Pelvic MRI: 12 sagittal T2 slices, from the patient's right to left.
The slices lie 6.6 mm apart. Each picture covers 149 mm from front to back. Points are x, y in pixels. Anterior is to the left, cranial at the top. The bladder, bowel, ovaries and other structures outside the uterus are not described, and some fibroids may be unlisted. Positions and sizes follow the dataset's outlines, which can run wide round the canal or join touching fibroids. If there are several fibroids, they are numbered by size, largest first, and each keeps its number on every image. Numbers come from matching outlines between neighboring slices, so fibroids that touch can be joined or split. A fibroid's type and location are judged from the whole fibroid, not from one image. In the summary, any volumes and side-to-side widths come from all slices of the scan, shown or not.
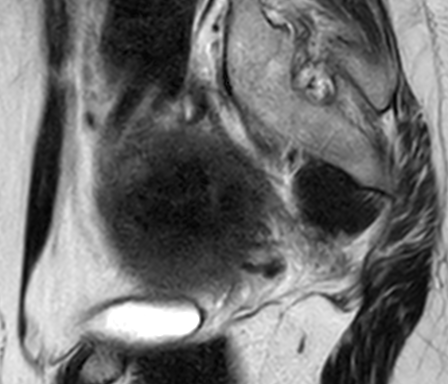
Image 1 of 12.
The plane lies through the right lateral part of the uterus. At least one fibroid is seen. Fibroid 1: 42 x 27 mm, T2 hypointense to the myometrium. Points: myometrium (174, 261), fibroid 1 (184, 199).
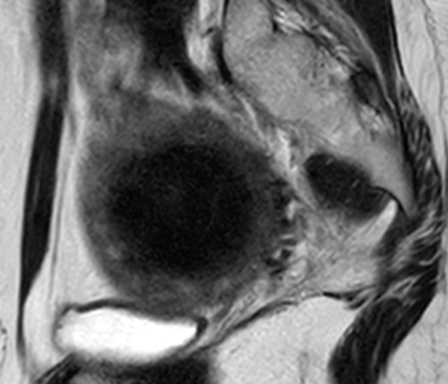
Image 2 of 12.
This image runs through the right lateral part of the uterus, away from the endometrium. At least one fibroid is seen. Fibroid 1: 52 x 49 mm, transmural (submucosal/subserosal), T2 hypointense to the myometrium. Points: myometrium (121, 127), fibroid 1 (187, 211).
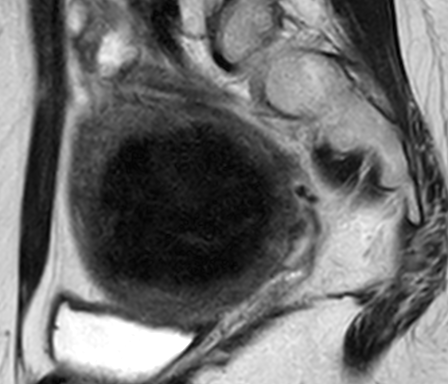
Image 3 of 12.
This image runs through the right lateral part of the uterus, away from the endometrium. One fibroid is recorded on this image. Fibroid 1: 61 x 60 mm, transmural (submucosal/subserosal), T2 hypointense to the myometrium. Points: myometrium (116, 112), fibroid 1 (187, 209).
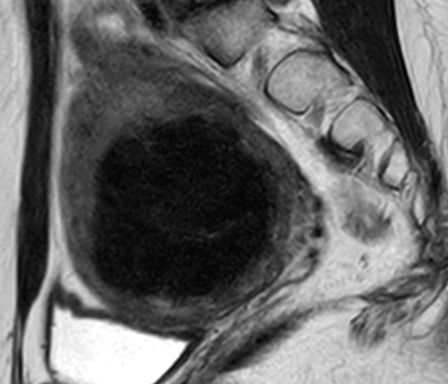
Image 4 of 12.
This image runs through the right lateral part of the uterus, away from the endometrium. One fibroid is recorded on this image. Fibroid 1: 67 x 64 mm, transmural (submucosal/subserosal), T2 hypointense to the myometrium. Points: myometrium (129, 88), fibroid 1 (179, 206).
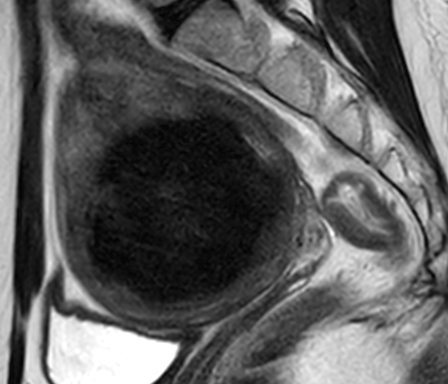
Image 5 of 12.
The slice passes through the right lateral part of the uterus, away from the endometrium. At least one fibroid is seen. Fibroid 1: 70 x 62 mm, transmural (submucosal/subserosal), T2 hypointense to the myometrium. Points: myometrium (113, 92), fibroid 1 (180, 207).
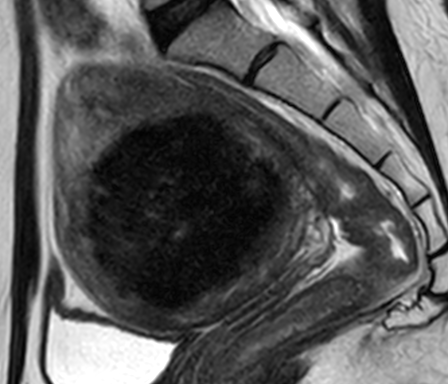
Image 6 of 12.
The plane lies through the myometrium, at the margin of the endometrial canal. At least one fibroid is seen. Fibroid 1: 71 x 66 mm, transmural (submucosal/subserosal), T2 hypointense to the myometrium. Points: myometrium (133, 92), endometrial canal (104, 115), fibroid 1 (182, 209).
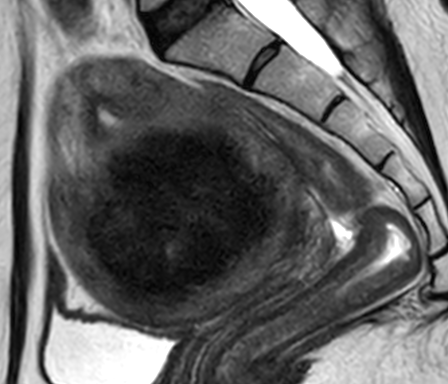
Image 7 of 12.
This image runs through the myometrium, at the margin of the endometrial canal. One fibroid is recorded on this image. Fibroid 1: 65 x 59 mm, transmural (submucosal/subserosal), T2 hypointense to the myometrium. Points: myometrium (304, 236), endometrial canal (108, 120), fibroid 1 (179, 206).
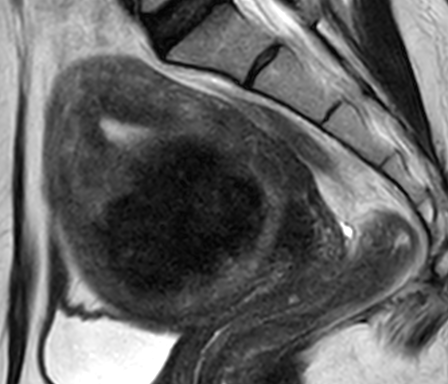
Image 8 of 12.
Level: through the endometrial canal. One fibroid is recorded on this image. Fibroid 1: 66 x 62 mm, transmural (submucosal/subserosal). Points: cervical stroma (308, 250), endometrial canal (124, 135), fibroid 1 (180, 222).
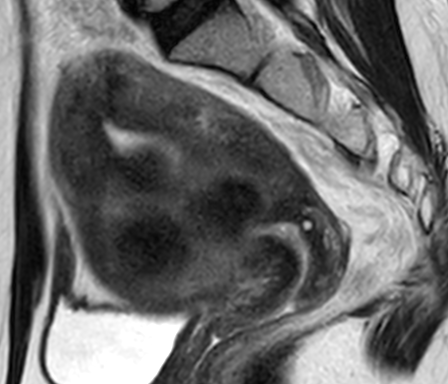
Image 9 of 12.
Level: along the endocervical canal and up the endometrial canal. Three fibroids are recorded on this image. Fibroid 2: 29 x 23 mm, intramural, in the anterior body. Fibroid 3: 27 x 24 mm. Fibroid 4: 19 x 16 mm, in the anterior uterine body. All are hypointense to the myometrium on T2. There is a nabothian cyst of 3 mm. Points: myometrium (215, 139), endocervical canal (288, 234), endometrial canal (124, 141), fibroid 2 (155, 248), fibroid 3 (223, 215), fibroid 4 (141, 170), nabothian cyst (307, 223).
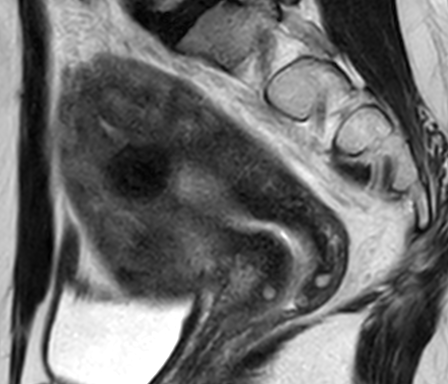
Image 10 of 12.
Level: along the endocervical canal and up the endometrial canal. At least two fibroids are seen. Fibroid 2: 27 x 24 mm, intramural, in the anterior body. Fibroid 4: 25 x 22 mm, in the anterior uterine body, T2 hypointense to the myometrium. At least three nabothian cysts are seen, the largest 5 mm. Points: myometrium (149, 105), endometrial canal (part 1) (201, 193), endometrial canal (part 2) (112, 132), fibroid 2 (155, 264), fibroid 4 (139, 174), nabothian cyst (268, 292), nabothian cyst (322, 280), nabothian cyst (301, 300).
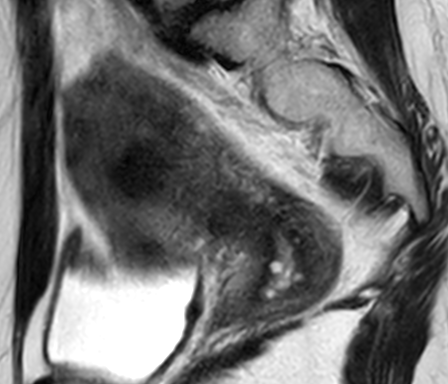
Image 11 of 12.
Level: through the endocervical canal, with the endometrium out of plane. This slice shows at least five fibroids. Fibroid 2: 15 x 10 mm, in the anterior body, T2 hypointense to the myometrium. Fibroid 4: 20 x 20 mm, in the anterior body, T2 hypointense to the myometrium. Fibroid 5: 20 x 8 mm, intramural, high in the posterior body, near the fundus, T2 hypointense to the myometrium. Fibroid 6: 10 x 8 mm, intramural, at the anterior fundus, T2 hypointense to the myometrium. Fibroid 7: 7 x 6 mm, intramural/subserosal, at the anterior fundus. There are nabothian cysts, up to 5 mm. Points: myometrium (218, 210), endocervical canal (283, 280), fibroid 2 (145, 252), fibroid 4 (143, 172), fibroid 5 (152, 110), fibroid 6 (81, 131), fibroid 7 (73, 156), nabothian cyst (276, 267), nabothian cyst (269, 292), nabothian cyst (297, 276), nabothian cyst (296, 238).
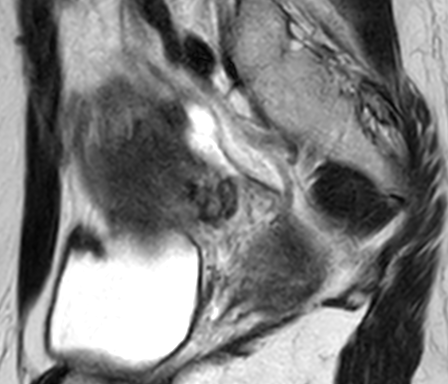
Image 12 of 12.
Level: through the left lateral part of the uterus, away from the endometrium. Points: myometrium (143, 176).
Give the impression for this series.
- The uterus is anteverted.
- With any fibroids the uterus measures about 118 x 76 x 79 mm (two sagittal diameters x width) and 390 mL.
- Seven fibroids are numbered.
- Fibroid 1, the largest (image 6): 71 x 66 x 53 mm, transmural (submucosal/subserosal), T2 hypointense to the myometrium.
- Fibroid 2 (image 9): 29 x 23 mm, intramural, in the anterior uterine body, T2 hypointense to the myometrium.
- Fibroid 3 (image 9): 27 x 24 mm, T2 hypointense to the myometrium.
- Total fibroid volume is about 155 mL.
- Nabothian cysts are present, up to 5 mm.